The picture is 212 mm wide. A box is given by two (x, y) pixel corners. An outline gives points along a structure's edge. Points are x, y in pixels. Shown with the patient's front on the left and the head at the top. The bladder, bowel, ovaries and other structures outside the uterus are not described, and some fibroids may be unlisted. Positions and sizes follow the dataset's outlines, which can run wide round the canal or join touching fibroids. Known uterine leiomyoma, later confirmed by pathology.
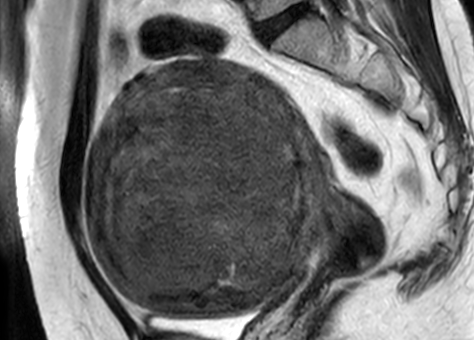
Pelvic MRI, sagittal T2 slice, close-up.
Level: through the myometrium beside the endometrial canal. A myoma measures 102 x 95 mm. It is about isointense to the myometrium on T2.
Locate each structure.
The uterus occupies outline (204, 59) (247, 65) (295, 100) (329, 155) (341, 186) (379, 220) (385, 244) (381, 258) (348, 271) (304, 266) (261, 300) (221, 313) (163, 313) (120, 294) (102, 270) (88, 231) (86, 166) (91, 136) (124, 83) (139, 71).
The myoma is seen at outline (167, 90) (236, 96) (289, 144) (299, 183) (291, 247) (283, 266) (259, 284) (226, 284) (186, 295) (144, 291) (127, 279) (113, 253) (102, 189) (116, 147) (117, 114) (127, 102).